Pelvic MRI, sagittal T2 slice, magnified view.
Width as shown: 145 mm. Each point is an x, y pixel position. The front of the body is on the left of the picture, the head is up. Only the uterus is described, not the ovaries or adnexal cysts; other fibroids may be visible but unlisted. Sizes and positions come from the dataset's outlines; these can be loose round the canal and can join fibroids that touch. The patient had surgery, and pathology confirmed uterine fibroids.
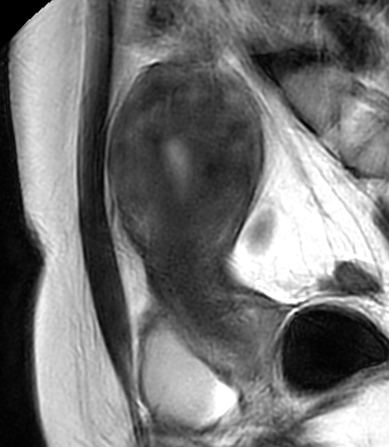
Level: through the body of the uterus and its endometrium.
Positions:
- Myometrium: (185, 248)
- Endometrium: (178, 157)